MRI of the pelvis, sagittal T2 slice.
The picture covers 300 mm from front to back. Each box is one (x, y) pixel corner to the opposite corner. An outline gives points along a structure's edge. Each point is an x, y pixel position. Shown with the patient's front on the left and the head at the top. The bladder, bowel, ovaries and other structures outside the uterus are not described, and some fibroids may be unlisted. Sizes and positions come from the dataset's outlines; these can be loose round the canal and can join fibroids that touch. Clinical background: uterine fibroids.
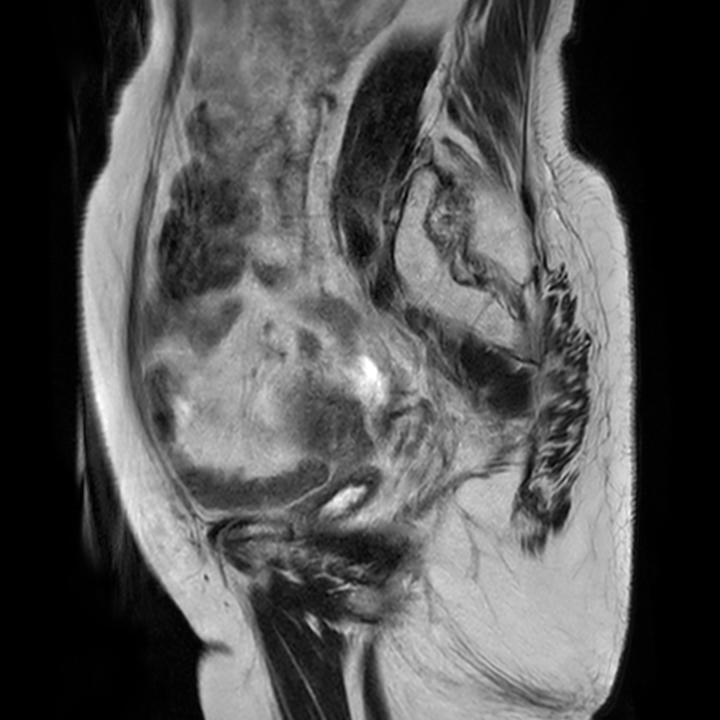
Level: through the lateral part of the uterus, away from the endometrium.
[{"name": "whole uterus", "at": "box (309, 406) to (369, 464)"}]